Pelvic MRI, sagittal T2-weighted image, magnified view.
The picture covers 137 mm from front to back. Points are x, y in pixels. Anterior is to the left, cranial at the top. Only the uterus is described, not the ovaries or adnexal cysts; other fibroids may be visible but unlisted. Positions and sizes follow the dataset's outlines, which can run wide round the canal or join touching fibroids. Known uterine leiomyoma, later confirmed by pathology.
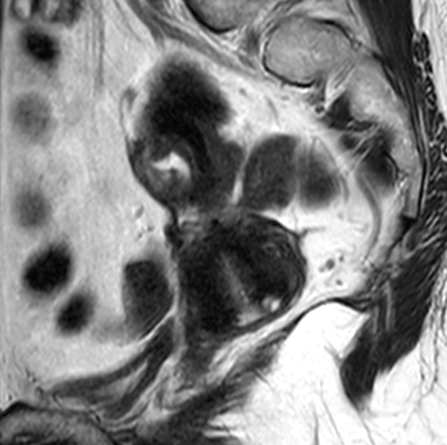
The plane lies through the cervix, with little or none of the uterine body in plane. A 7 mm nabothian cyst is seen.
On this image:
- Cervical stroma: (268, 251)
- Endocervical canal: (235, 281)
- Nabothian cyst: (267, 300)